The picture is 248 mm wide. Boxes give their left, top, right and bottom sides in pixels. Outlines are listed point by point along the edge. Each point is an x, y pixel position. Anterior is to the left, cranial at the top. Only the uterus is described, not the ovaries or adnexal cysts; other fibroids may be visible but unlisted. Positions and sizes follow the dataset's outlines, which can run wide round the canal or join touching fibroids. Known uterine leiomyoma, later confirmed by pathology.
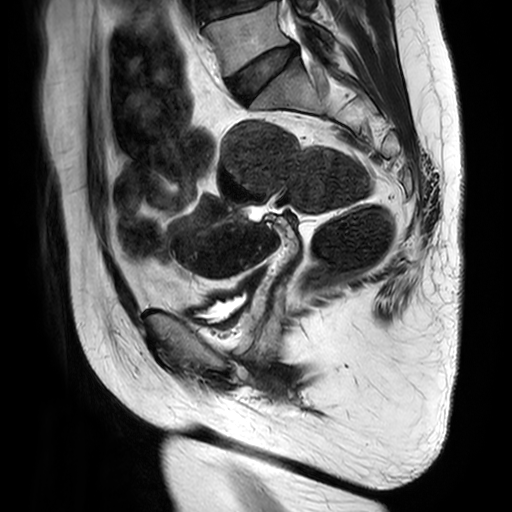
MRI of the pelvis, T2-weighted sagittal image, full field of view.
Level: through the lateral part of the uterus. There is a 1.1 x 0.8 cm myoma.
The uterus with any fibroids lies at outline (212, 201) (224, 203) (234, 218) (250, 223) (269, 223) (278, 234) (280, 245) (247, 270) (226, 280) (209, 280) (184, 269) (170, 254) (168, 240) (180, 230) (203, 229) (208, 224).
Myoma: box left=209, top=205, right=229, bottom=222.